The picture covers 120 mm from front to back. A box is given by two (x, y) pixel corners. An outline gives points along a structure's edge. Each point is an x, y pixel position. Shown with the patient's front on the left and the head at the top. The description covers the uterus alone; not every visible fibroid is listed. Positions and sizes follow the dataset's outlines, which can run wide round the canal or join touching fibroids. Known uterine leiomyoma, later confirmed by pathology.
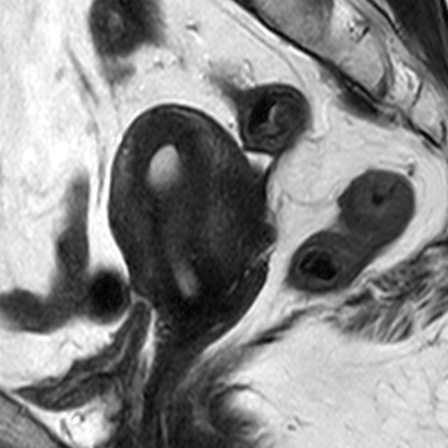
MRI of the uterus, T2-weighted sagittal section, magnified view.
Level: along the endocervical canal and up the endometrial canal. Two leiomyomas are recorded on this image. Leiomyoma 1: 11 x 8 mm, in the posterior isthmus. Leiomyoma 2: 10 x 7 mm, intramural, in the posterior body. This slice cuts leiomyoma 1 off-center.
[{"name": "uterus with any fibroids", "at": "outline (154, 105) (194, 109) (232, 136) (262, 174) (275, 233) (230, 284) (228, 315) (183, 340) (161, 333) (111, 228) (112, 159) (136, 114)"}, {"name": "endometrium", "at": "outline (168, 145) (177, 159) (177, 177) (167, 194) (159, 194) (147, 183) (147, 174) (156, 152)"}, {"name": "endocervical canal", "at": "box (172, 260)-(196, 295)"}, {"name": "leiomyoma 1", "at": "box (240, 222)-(275, 254)"}, {"name": "leiomyoma 2", "at": "box (222, 170)-(247, 205)"}]